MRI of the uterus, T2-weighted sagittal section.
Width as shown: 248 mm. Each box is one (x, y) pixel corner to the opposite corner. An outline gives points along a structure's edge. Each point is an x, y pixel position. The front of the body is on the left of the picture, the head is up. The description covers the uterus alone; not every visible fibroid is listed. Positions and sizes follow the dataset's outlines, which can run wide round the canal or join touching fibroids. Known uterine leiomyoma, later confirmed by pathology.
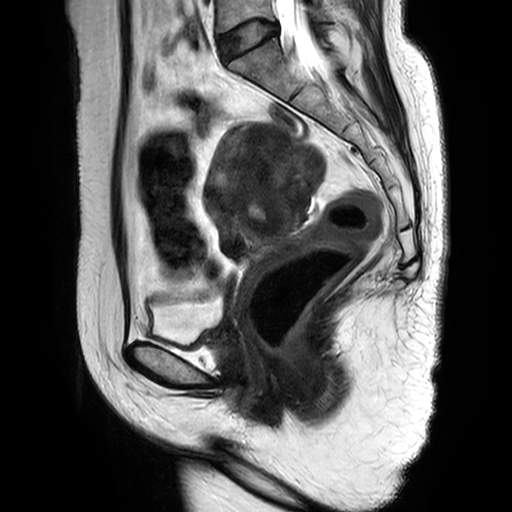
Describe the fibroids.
This slice shows at least six fibroids. Fibroid 1 at (263, 139): 24 x 18 mm, intramural/subserosal, at the posterior fundus, T2 hypointense to the myometrium. Fibroid 2 at (298, 192): 18 x 18 mm, intramural/subserosal, in the posterior body just above the isthmus. Fibroid 3 at (235, 248): 15 x 14 mm, intramural/subserosal, at the anterior isthmus, T2 hypointense to the myometrium. Fibroid 4 at (265, 171): 10 x 8 mm, intramural, in the posterior uterine body, T2 hypointense to the myometrium. Fibroid 5 at (212, 193): 8 x 7 mm, intramural/subserosal, in the anterior uterine body. Fibroid 6 at (313, 162): 8 x 6 mm, in the posterior uterine body. Fibroid 1 bulges the serosal contour.
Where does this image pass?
The plane lies through the body of the uterus and its endometrium.
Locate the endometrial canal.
Box (247, 199) to (265, 221).